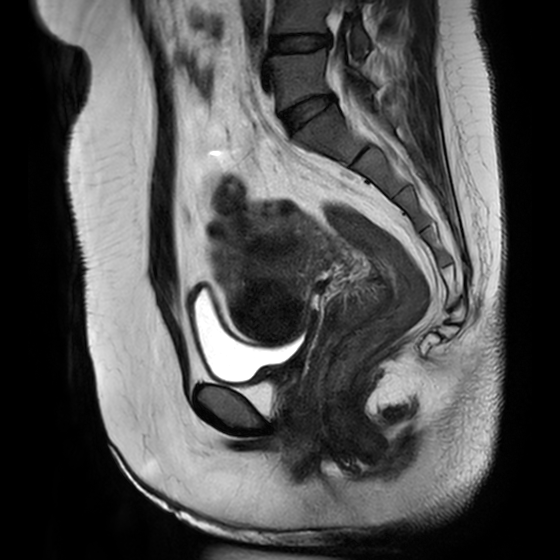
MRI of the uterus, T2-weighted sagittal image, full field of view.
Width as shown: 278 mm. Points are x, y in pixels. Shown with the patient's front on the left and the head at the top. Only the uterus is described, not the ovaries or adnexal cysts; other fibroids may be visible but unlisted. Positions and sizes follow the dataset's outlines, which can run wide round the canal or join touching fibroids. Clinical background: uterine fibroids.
This image runs through the lateral part of the uterus. This slice shows at least three fibroids. Fibroid 1: 4.0 x 3.4 cm, intramural/subserosal. Fibroid 2: 1.1 x 0.8 cm, intramural/subserosal. Fibroid 3: 1.1 x 0.9 cm, intramural/subserosal. All are hypointense to the myometrium on T2. Fibroid 1 lies mostly within the myometrium and has a subserosal part.
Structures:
- Myometrium: (260, 242)
- Fibroid 1: (268, 310)
- Fibroid 2: (215, 230)
- Fibroid 3: (287, 206)